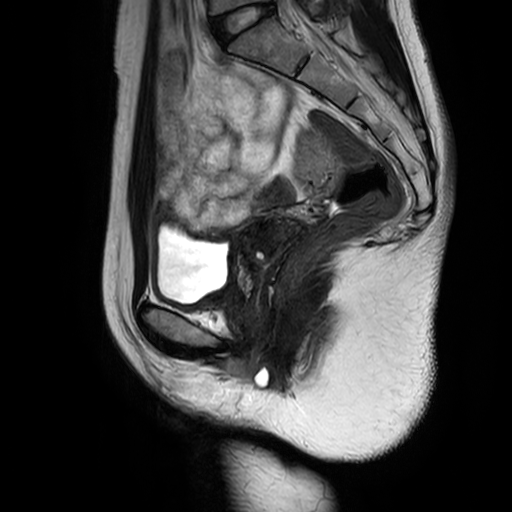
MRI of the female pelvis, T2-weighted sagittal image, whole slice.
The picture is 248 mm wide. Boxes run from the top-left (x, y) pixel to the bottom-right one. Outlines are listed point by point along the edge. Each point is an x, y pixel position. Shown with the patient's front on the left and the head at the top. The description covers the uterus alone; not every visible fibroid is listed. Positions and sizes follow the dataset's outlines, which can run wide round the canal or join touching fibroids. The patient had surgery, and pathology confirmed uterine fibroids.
Level: through the lateral part of the uterus, away from the endometrium. A 4 mm nabothian cyst is seen.
Uterus with any fibroids (part 1): box (291, 130) to (340, 202).
The uterus with any fibroids (part 2) is seen at box (240, 217) to (304, 272).
The nabothian cyst is seen at box (256, 251) to (263, 258).